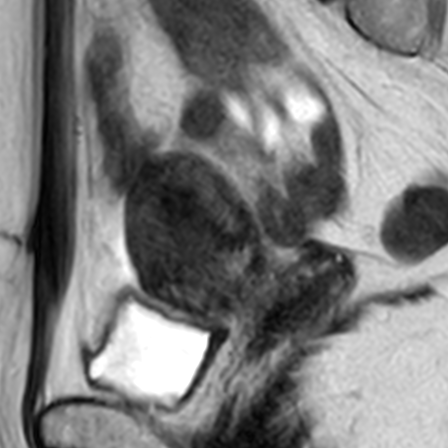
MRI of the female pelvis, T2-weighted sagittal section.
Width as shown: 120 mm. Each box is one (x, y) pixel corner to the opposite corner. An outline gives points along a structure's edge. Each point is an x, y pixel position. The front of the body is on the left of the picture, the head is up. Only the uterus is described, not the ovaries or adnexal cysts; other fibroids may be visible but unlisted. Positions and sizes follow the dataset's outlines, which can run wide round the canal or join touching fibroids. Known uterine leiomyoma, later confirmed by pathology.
The slice passes through the lateral part of the uterus, away from the endometrium. This slice shows at least two fibroids. Fibroid 1: 12 x 11 mm, intramural. Fibroid 2: 11 x 9 mm, intramural, T2 hypointense to the myometrium.
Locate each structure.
The uterus (part 1) is seen at box (126, 154) to (266, 314).
The uterus (part 2) occupies outline 330,269 336,269 336,278 308,315 278,343 256,354 252,352 250,347 271,313 274,300 291,287.
Fibroid 1 occupies box (211, 206) to (249, 249).
Fibroid 2 is seen at box (144, 259) to (180, 288).